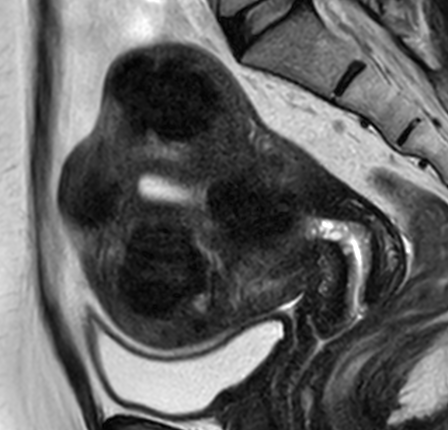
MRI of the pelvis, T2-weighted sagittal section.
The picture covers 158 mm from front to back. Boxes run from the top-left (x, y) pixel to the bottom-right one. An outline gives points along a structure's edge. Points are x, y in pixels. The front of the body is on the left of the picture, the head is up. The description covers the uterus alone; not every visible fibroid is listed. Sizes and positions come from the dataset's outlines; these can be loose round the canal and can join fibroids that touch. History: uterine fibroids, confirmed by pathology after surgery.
The plane lies through the endometrial and endocervical canals. The uterus lies anteverted. This slice shows at least four myomas. Myoma 1 at (179, 101): 4.1 x 3.1 cm, intramural, at the posterior fundus, reaching the serosa. Myoma 2 at (162, 266): 3.6 x 3.5 cm, intramural, high in the anterior body, near the fundus. Myoma 3 at (246, 211): 3.3 x 2.4 cm. Myoma 4 at (93, 205): 2.2 x 2.1 cm, at the anterior fundus. All are T2 hypointense to the myometrium. At least three nabothian cysts are seen, the largest 4 mm.